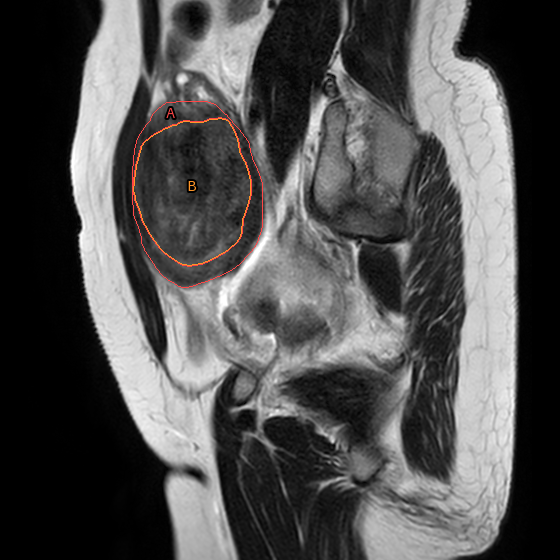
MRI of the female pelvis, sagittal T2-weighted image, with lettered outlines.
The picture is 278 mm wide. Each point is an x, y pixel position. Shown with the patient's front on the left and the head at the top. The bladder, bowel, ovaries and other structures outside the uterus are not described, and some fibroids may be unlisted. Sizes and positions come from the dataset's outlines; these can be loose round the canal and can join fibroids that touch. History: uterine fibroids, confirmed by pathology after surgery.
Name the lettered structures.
A: myometrium
B: leiomyoma
Level: through the lateral part of the uterus. A 76 x 61 mm leiomyoma is seen. It is about isointense to the myometrium on T2.